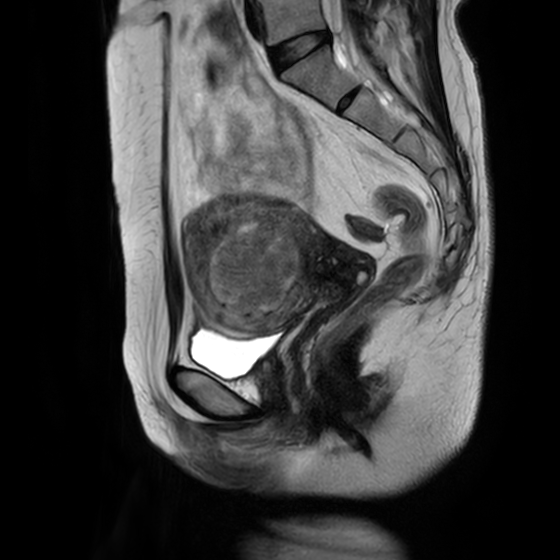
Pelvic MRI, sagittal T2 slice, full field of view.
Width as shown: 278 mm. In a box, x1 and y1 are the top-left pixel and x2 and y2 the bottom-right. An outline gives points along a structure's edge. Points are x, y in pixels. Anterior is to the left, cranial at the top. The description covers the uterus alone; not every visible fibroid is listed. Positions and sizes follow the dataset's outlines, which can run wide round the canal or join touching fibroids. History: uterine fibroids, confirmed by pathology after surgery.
The plane lies through the lateral part of the uterus, away from the endometrium. This slice shows at least four myomas. Myoma 1: 49 x 42 mm. Myoma 2: 13 x 10 mm, intramural. Myoma 3: 11 x 7 mm, intramural, T2 isointense to the myometrium. Myoma 4: 5 x 5 mm, intramural. An 8 mm nabothian cyst is seen.
The uterus is seen at outline 241,195 277,197 296,205 325,231 367,253 370,279 350,297 325,300 268,331 234,331 215,323 189,287 182,223 212,199.
Myoma 1 occupies outline 252,224 273,225 288,233 296,250 297,272 274,308 233,312 215,293 211,262 230,233.
Myoma 2 occupies outline 222,215 229,217 230,226 225,233 221,235 213,235 208,230 208,223 213,217.
Myoma 3 occupies box x1=185 y1=214 x2=200 y2=232.
Myoma 4: box x1=215 y1=311 x2=223 y2=320.
Nabothian cyst: box x1=356 y1=271 x2=366 y2=285.